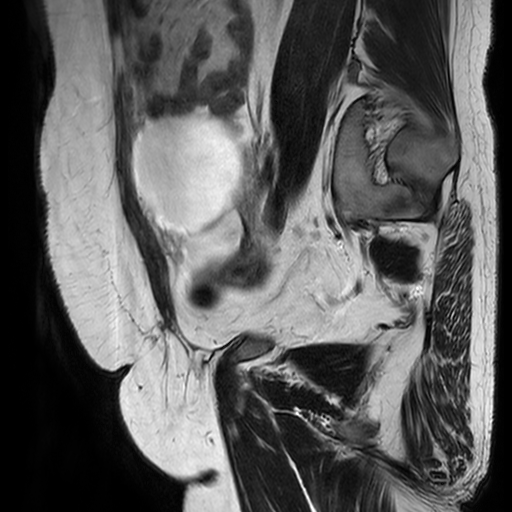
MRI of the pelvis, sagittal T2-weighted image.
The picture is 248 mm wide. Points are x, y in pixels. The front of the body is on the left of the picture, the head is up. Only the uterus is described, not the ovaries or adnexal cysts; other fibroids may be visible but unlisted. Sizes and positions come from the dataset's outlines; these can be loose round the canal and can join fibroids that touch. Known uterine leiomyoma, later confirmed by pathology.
This image runs through the lateral part of the uterus, away from the endometrium. There is a 1.2 x 1.1 cm fibroid. It is larger on neighboring slices. It is hypointense to the myometrium on T2.
The myometrium lies at (248, 268).
Fibroid: (203, 297).